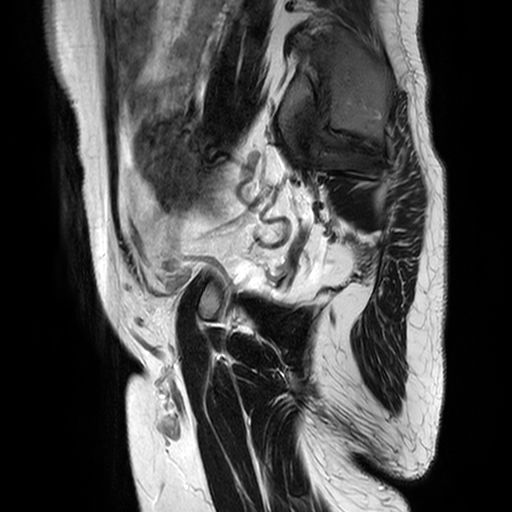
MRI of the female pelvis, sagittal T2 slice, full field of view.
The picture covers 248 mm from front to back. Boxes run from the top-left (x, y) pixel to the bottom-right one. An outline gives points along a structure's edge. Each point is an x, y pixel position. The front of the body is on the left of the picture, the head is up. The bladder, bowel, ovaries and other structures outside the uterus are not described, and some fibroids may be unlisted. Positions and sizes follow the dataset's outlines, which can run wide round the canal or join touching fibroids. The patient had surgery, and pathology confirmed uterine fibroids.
Level: through the lateral part of the uterus, away from the endometrium.
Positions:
- Uterus with any fibroids: box (133, 111) to (223, 212)